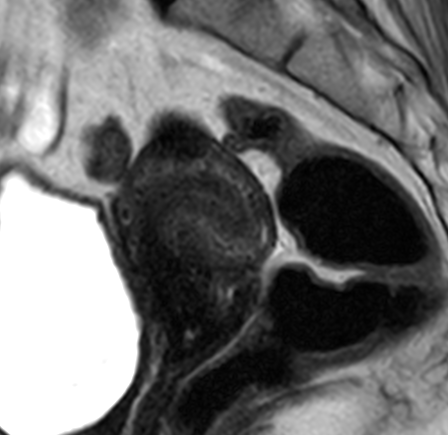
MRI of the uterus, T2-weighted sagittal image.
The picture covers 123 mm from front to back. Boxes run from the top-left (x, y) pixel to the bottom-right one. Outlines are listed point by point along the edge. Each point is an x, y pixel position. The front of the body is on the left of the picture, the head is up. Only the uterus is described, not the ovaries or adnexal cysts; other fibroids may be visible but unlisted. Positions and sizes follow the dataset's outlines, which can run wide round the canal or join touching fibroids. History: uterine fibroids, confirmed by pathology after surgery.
Level: through the myometrium, with the endometrium out of plane. There is an 18 x 13 mm subserosal fibroid. This slice cuts it off-center.
The uterus lies at box (119, 110) to (275, 345).
The fibroid is seen at box (146, 110) to (210, 157).